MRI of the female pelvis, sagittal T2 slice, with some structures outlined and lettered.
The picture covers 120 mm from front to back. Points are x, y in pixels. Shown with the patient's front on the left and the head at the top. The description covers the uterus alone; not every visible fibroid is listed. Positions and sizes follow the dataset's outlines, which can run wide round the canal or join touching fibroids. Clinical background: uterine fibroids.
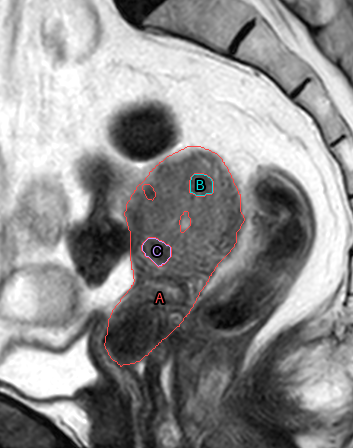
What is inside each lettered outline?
A: myometrium
B: myoma 2
C: myoma 1
Level: through the myometrium, at the margin of the endometrial canal. This slice shows at least three myomas. Myoma 1 at (158, 251): 1.1 x 0.9 cm, intramural, T2 hypointense to the myometrium. Myoma 2 at (200, 184): 9 x 8 mm, intramural. Myoma 3 at (149, 192): 6 x 3 mm, intramural, in the anterior body.